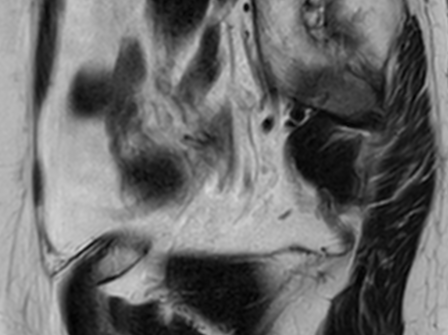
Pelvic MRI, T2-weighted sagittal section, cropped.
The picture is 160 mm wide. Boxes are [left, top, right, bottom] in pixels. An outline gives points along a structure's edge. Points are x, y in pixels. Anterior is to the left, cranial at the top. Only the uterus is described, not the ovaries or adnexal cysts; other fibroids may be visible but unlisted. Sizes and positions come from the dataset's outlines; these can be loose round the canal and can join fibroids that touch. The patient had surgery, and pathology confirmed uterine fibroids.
The slice passes through a fibroid, away from the endometrium. A 24 x 20 mm leiomyoma is seen. This slice cuts it off-center. It is heterogeneous on T2, with areas of lower and higher signal.
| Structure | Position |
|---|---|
| leiomyoma | outline 152,150 170,150 181,156 188,164 188,184 165,203 140,204 125,188 125,167 135,156 |